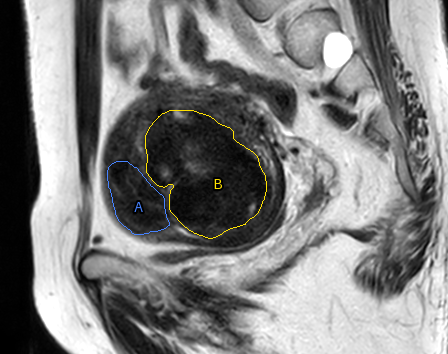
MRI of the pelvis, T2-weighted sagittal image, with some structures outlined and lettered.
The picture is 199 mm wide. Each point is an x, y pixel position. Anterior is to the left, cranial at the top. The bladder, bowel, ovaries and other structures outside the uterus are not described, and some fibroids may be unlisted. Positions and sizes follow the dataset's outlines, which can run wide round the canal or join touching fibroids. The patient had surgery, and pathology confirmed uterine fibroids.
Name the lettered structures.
A: leiomyoma 2
B: leiomyoma 1
This image runs through the lateral part of the uterus. At least two leiomyomas are seen. Leiomyoma 1 at (218, 184): 62 x 47 mm. Leiomyoma 2 at (138, 206): 38 x 22 mm, intramural. Both are hypointense to the myometrium on T2.